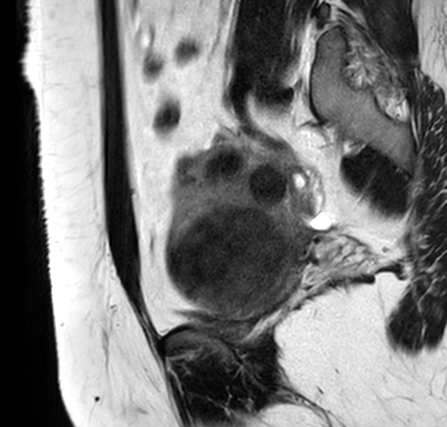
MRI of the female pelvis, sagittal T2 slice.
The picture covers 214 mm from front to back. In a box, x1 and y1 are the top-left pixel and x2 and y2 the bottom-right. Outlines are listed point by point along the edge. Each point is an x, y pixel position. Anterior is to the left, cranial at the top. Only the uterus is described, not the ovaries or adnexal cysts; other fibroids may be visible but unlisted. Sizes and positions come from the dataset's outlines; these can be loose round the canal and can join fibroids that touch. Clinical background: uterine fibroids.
Findings: This image runs through the lateral part of the uterus, away from the endometrium. At least four fibroids are seen. Fibroid 1: 56 x 49 mm. Fibroid 2: 20 x 18 mm, intramural. Fibroid 3: 21 x 13 mm. Fibroid 4: 15 x 9 mm, intramural/subserosal. All are hypointense to the myometrium on T2.
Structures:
- Whole uterus: outline 231,144 274,148 297,161 310,177 315,207 316,246 301,280 288,296 250,315 212,313 197,306 174,286 165,264 177,162
- Fibroid 1: outline 236,206 261,211 271,222 284,261 274,285 255,301 235,308 202,305 179,289 168,268 170,250 197,218
- Fibroid 2: outline 261,166 271,167 285,181 284,194 278,202 260,205 254,197 251,174
- Fibroid 3: outline 228,148 234,148 240,152 241,164 235,171 227,175 205,177 206,162 211,156
- Fibroid 4: outline 183,156 192,161 191,167 185,172 191,176 192,181 179,185 177,182 177,162
Impression: Multiple uterine fibroids, the largest 56 x 49 mm in this plane.